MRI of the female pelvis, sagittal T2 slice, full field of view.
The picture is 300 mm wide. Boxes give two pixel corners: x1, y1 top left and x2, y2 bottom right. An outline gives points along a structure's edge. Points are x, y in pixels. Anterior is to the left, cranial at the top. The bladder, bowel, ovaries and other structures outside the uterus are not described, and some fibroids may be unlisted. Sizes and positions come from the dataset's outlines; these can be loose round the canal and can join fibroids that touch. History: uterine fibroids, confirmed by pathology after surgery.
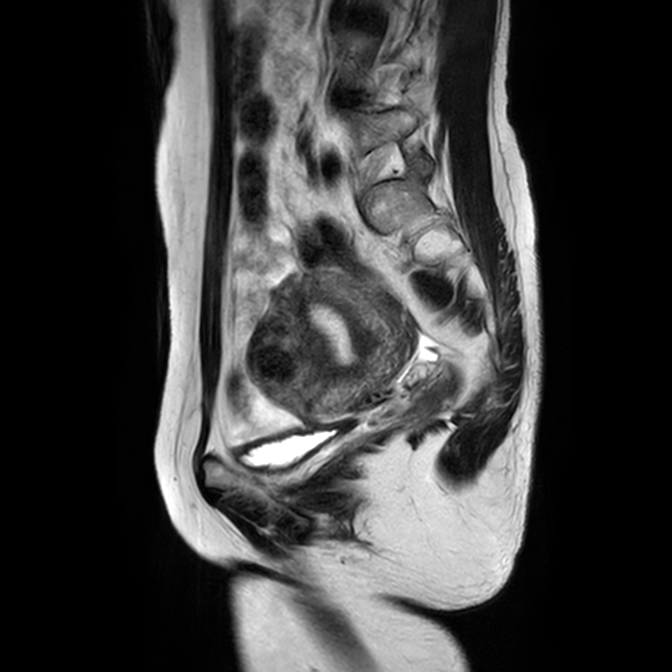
The slice passes through the body of the uterus and its endometrium. Two myomas are recorded on this image. Myoma 1: 2.2 x 2.0 cm, intramural, in the anterior fundus, T2 hypointense to the myometrium. Myoma 2: 1.2 x 1.2 cm, in the anterior fundus. The distance from myoma 1 to the endometrium is 14 mm. The endometrium is about 9 mm thick on this image.
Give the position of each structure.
The uterus with any fibroids (part 1) lies at outline 323,271 375,283 410,317 417,346 374,400 342,415 305,419 257,390 247,373 246,357 272,289 291,274.
The uterus with any fibroids (part 2) lies at outline 448,372 454,372 460,377 461,387 459,393 438,408 427,412 417,412 415,403 439,378.
The endometrium lies at outline 312,304 328,304 342,315 357,360 342,365 331,357 327,335 314,328 308,316 307,309.
Myoma 1 lies at outline 265,342 282,344 298,355 299,367 292,382 286,384 259,377 255,357 257,349.
Myoma 2 occupies outline 275,313 284,313 291,318 291,329 287,335 276,337 270,331 268,318.